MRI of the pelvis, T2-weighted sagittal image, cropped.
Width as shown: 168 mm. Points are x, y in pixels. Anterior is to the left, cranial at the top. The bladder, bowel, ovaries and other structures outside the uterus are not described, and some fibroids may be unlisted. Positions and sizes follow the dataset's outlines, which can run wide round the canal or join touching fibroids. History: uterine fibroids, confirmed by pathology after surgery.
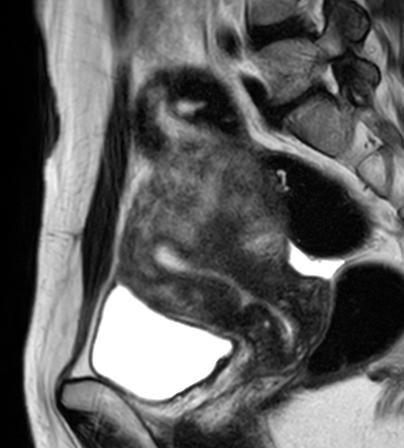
Findings: This image runs through the endometrial and endocervical canals. Size of the uterus in this plane: 102 x 77 mm, myomas included. This slice shows at least three myomas. Myoma 1 at (225, 228): 21 x 18 mm, intramural, in the posterior uterine body, T2 hypointense to the myometrium. Myoma 2 at (180, 196): 24 x 14 mm, intramural, in the posterior fundus, T2 isointense to the myometrium. Myoma 3 at (244, 179): 15 x 14 mm, in the posterior uterine body, T2 isointense to the myometrium. Endometrial thickness is about 7 mm here.
Impression: Multiple uterine myomas, the largest 21 x 18 mm in this plane.